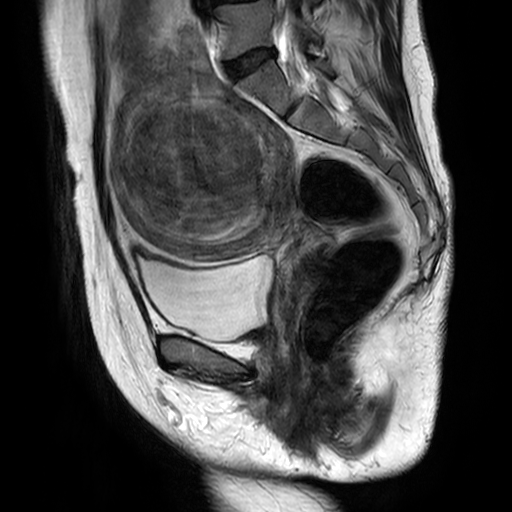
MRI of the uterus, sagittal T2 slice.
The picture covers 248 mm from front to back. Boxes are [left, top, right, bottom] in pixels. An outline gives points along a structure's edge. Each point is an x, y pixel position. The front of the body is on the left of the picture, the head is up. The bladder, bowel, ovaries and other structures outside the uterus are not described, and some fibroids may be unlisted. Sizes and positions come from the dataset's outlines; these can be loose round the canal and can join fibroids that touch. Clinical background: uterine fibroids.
This image runs through the lateral part of the uterus, away from the endometrium. A 76 x 71 mm myoma is seen. It is T2 isointense to the myometrium.